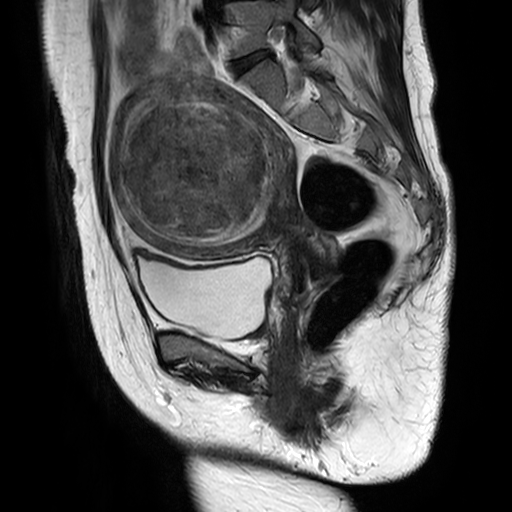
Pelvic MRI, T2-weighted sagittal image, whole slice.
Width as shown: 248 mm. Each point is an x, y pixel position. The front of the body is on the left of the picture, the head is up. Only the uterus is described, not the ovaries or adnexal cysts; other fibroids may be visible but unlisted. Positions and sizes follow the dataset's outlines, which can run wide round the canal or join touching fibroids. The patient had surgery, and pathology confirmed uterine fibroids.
The slice passes through the cervix and its canal but beside the endometrium. An 8.2 x 7.1 cm fibroid is seen. It is about isointense to the myometrium on T2.
The myometrium lies at (284, 230).
The endocervical canal is seen at (309, 285).
The fibroid is seen at (198, 173).